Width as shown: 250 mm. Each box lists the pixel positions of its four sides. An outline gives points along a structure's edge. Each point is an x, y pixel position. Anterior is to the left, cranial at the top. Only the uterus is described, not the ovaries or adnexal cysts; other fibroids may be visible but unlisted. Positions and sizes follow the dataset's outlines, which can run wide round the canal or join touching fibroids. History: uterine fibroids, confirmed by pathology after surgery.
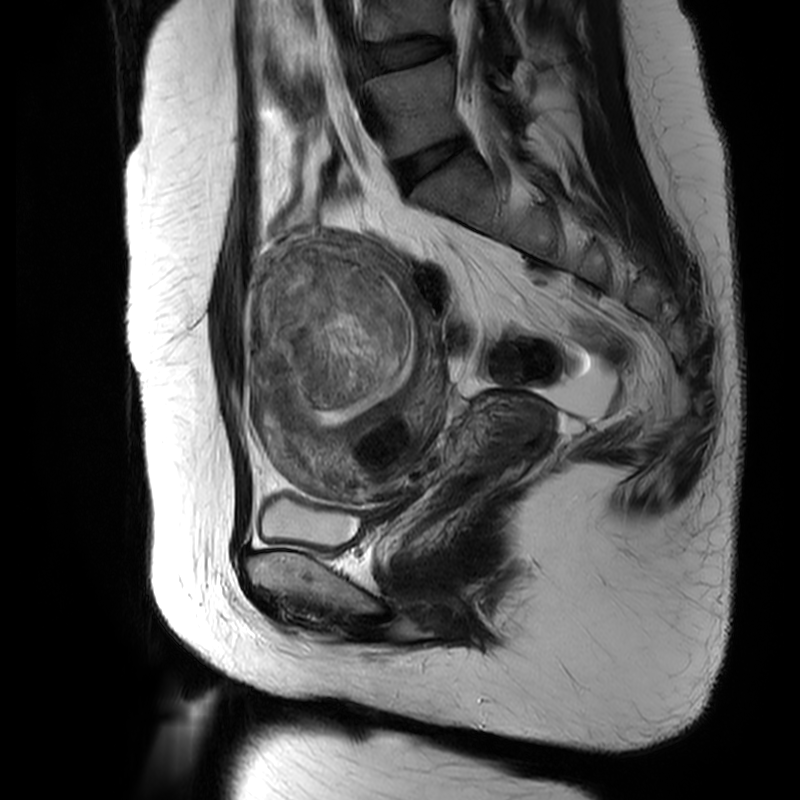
Pelvic MRI, sagittal T2-weighted image.
The plane lies through the body of the uterus and its endometrium. At least two myomas are seen. Myoma 1: 5.2 x 4.7 cm, transmural (submucosal/subserosal). Myoma 2: 2.1 x 1.4 cm, T2 hypointense to the myometrium.
The whole uterus (part 1) lies at box left=248, top=224, right=448, bottom=503.
Whole uterus (part 2): box left=469, top=400, right=542, bottom=467.
The endometrial canal is seen at outline (385, 275) (401, 295) (413, 322) (413, 350) (408, 376) (399, 388) (383, 400) (334, 426) (324, 425) (313, 417) (309, 403) (318, 409) (327, 409) (357, 402) (388, 385) (402, 369) (410, 347) (411, 324) (398, 292).
Myoma 1 lies at box left=261, top=244, right=410, bottom=408.
Myoma 2 lies at box left=351, top=413, right=409, bottom=469.